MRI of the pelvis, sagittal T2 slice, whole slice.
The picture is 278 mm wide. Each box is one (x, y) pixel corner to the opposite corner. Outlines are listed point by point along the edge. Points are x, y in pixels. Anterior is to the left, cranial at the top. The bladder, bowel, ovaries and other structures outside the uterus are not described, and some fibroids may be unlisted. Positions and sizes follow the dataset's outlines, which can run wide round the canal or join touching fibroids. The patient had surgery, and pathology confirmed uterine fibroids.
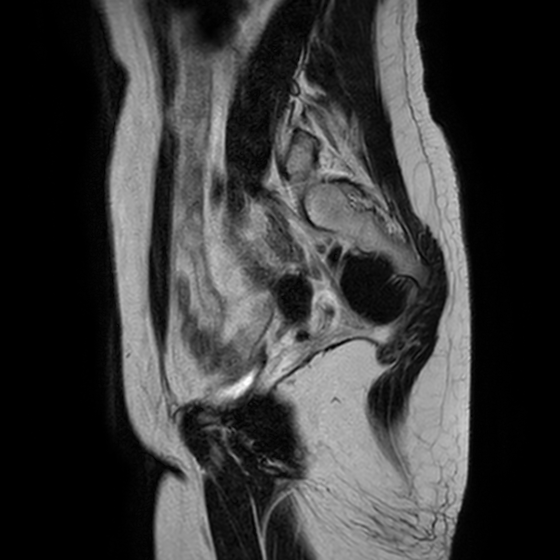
The slice passes through a fibroid, away from the endometrium. There is a 2.5 x 2.1 cm fibroid. On T2 it is hypointense relative to the myometrium.
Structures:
- Fibroid: outline 286,274 302,276 312,286 311,316 307,319 297,321 285,318 278,307 272,288